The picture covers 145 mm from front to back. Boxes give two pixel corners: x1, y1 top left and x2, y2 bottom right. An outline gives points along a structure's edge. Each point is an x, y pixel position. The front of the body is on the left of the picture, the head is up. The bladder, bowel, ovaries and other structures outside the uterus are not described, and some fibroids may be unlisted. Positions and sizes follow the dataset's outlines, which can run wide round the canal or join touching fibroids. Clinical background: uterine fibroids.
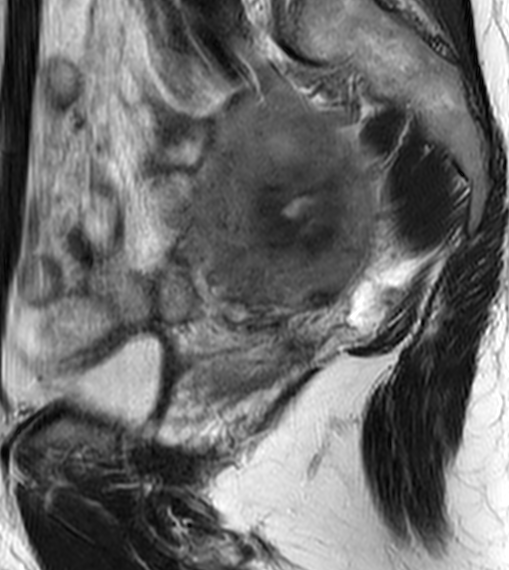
MRI of the pelvis, sagittal T2-weighted image.
Level: through the myometrium, at the margin of the endometrial canal. A 9 x 8 mm intramural fibroid is seen. It is hypointense to the myometrium on T2.
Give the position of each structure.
The uterus is seen at box x1=187 y1=84 x2=376 y2=310.
The endometrial canal occupies outline 303,196 310,197 314,201 312,202 312,204 302,204 299,207 296,218 288,217 282,214 289,204 294,200.
The fibroid occupies box x1=304 y1=225 x2=334 y2=254.